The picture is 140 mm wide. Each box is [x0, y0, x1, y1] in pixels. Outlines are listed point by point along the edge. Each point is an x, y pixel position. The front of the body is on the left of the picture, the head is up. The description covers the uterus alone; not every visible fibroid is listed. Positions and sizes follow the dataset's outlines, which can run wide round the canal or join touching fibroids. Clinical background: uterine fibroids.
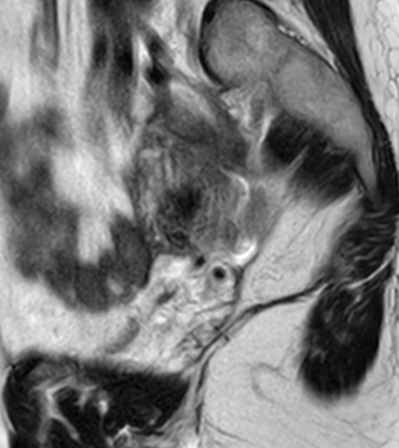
Pelvic MRI, sagittal T2-weighted image.
Findings: The slice passes through the lateral part of the uterus. Two myomas are recorded on this image. Myoma 1: 15 x 14 mm, intramural, T2 hypointense to the myometrium. Myoma 2: 10 x 7 mm, intramural. Myoma 1 is larger on neighboring slices.
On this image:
- Uterus: outline 149,128 192,143 245,186 252,227 245,251 213,254 197,272 180,257 149,257 128,169 132,143
- Myoma 1: outline 182,184 196,187 200,192 200,207 192,218 182,218 163,211 163,189
- Myoma 2: box [164, 228, 190, 248]
Impression: Multiple uterine myomas, the largest 15 x 14 mm in this plane.